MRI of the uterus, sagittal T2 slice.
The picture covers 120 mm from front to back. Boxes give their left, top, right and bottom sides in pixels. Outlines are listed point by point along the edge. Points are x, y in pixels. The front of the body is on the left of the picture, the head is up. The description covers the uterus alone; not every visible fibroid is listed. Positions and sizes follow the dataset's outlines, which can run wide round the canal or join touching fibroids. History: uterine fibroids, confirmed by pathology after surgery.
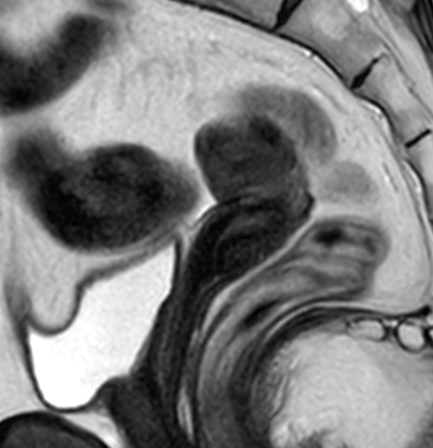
This image runs through the endocervical canal, with the endometrium out of plane. A 6 x 6 mm intramural/subserosal myoma is seen. It bulges the serosal contour.
The whole uterus occupies outline (241, 117) (273, 121) (294, 151) (287, 171) (251, 189) (287, 196) (294, 226) (268, 255) (203, 282) (196, 271) (196, 230) (217, 201) (203, 178) (194, 137) (207, 122).
Endocervical canal: outline (269, 212) (259, 228) (224, 239) (217, 248) (216, 266) (214, 264) (216, 244) (235, 217).
Myoma: box left=260, top=124, right=280, bottom=144.